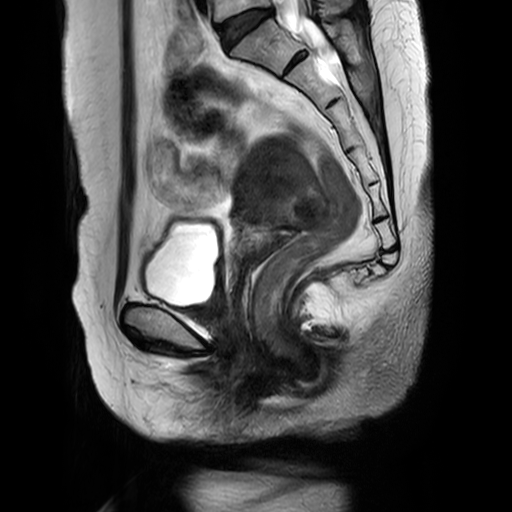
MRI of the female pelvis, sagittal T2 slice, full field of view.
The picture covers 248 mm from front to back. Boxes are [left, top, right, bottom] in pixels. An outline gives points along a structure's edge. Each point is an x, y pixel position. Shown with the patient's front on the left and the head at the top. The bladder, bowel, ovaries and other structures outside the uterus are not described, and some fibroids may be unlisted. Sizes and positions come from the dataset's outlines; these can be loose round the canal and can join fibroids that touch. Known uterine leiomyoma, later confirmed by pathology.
The slice passes through the lateral part of the uterus, away from the endometrium. A 15 x 14 mm intramural fibroid is seen at (306, 208).